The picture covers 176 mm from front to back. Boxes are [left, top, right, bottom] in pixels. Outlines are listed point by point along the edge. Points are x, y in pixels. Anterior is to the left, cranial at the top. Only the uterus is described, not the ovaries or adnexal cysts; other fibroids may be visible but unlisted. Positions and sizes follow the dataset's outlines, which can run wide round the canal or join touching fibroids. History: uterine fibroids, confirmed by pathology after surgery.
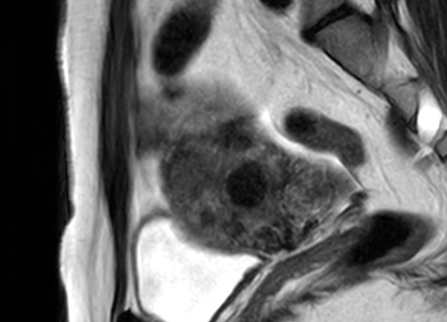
MRI of the female pelvis, T2-weighted sagittal image.
The plane lies through the lateral part of the uterus. This slice shows at least three fibroids. Fibroid 1 at (208, 106): 3.9 x 2.2 cm, intermediate T2 signal. Fibroid 2 at (306, 197): 2.0 x 1.5 cm, intramural, reaching the serosa. Fibroid 3 at (246, 187): 1.9 x 1.6 cm, intramural, T2 hypointense to the myometrium. Fibroid 1 is larger on neighboring slices.